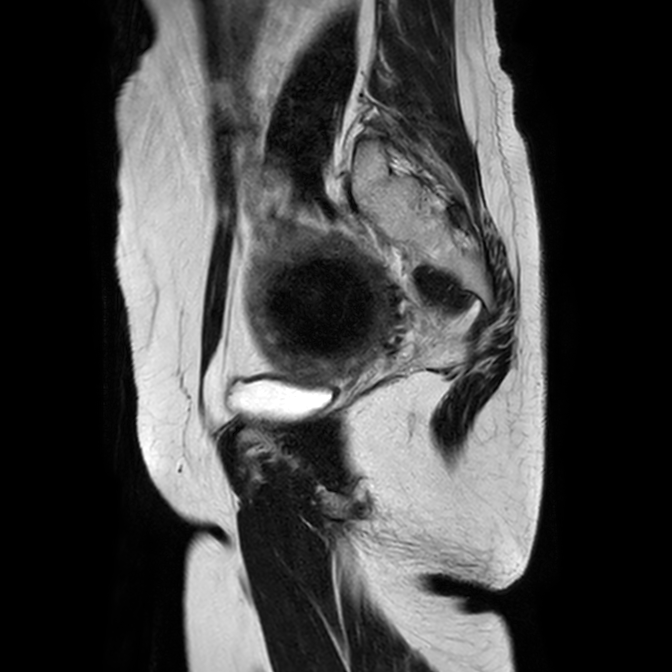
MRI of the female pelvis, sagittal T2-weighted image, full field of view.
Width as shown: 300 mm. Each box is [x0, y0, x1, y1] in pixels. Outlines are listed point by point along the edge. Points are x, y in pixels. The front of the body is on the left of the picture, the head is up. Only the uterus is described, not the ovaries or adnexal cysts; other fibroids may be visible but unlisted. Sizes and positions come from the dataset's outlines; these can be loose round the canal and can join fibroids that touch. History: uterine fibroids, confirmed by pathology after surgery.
The plane lies through the lateral part of the uterus. A fibroid measures 5.2 x 4.9 cm. It is T2 hypointense to the myometrium.
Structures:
- Whole uterus: box [243, 219, 392, 386]
- Fibroid: box [265, 258, 378, 358]